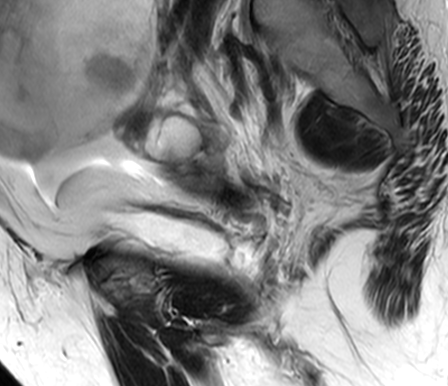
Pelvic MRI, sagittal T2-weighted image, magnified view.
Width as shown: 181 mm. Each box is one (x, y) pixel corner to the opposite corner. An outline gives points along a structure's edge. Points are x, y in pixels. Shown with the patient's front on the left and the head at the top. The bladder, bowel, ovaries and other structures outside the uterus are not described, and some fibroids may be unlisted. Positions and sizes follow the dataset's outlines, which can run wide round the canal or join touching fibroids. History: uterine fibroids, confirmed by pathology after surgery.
This image runs through the lateral part of the uterus, away from the endometrium. There is a 1.1 x 0.5 cm fibroid. It is larger on neighboring slices.
Uterus: outline 179,164 203,166 225,183 245,191 252,197 253,204 243,209 230,207 209,195 191,193 176,186 167,177 166,172.
The fibroid lies at box (221, 189) to (247, 200).